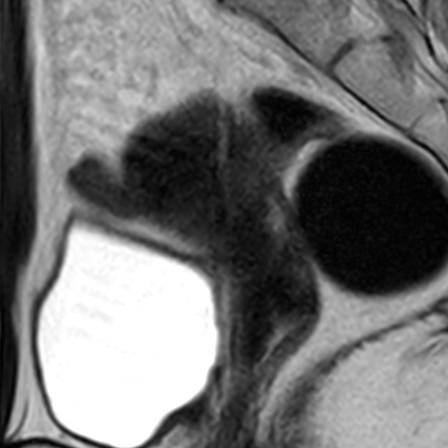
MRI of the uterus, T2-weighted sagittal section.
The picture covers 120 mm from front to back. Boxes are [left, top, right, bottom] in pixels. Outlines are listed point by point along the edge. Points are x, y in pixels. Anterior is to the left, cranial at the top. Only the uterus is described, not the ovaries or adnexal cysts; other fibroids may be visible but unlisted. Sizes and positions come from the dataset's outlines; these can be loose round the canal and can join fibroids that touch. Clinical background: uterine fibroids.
Level: through the cervix and its canal but beside the endometrium. There is a 2.5 x 2.0 cm intramural fibroid at (180, 165). It is larger on neighboring slices. It is hypointense to the myometrium on T2.